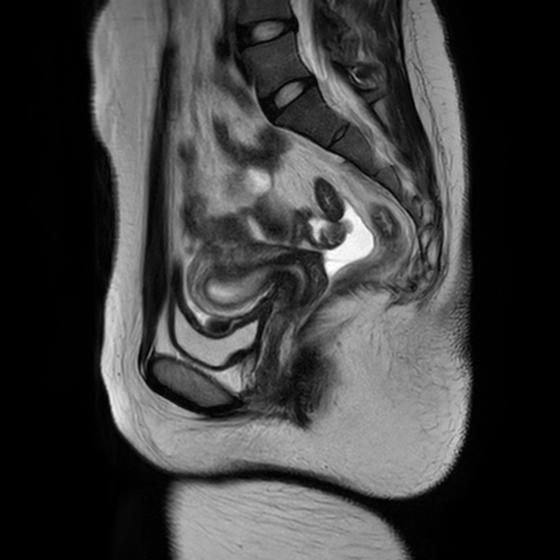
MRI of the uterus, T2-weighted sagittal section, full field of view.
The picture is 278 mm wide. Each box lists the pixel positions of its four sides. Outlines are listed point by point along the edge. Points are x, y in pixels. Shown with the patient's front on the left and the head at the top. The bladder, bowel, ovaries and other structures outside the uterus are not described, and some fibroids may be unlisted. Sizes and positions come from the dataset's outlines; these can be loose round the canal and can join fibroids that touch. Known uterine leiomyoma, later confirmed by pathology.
Findings: This image runs through the endometrial and endocervical canals. The uterus is anteverted. Two fibroids are recorded on this image. Fibroid 1: 8 x 6 mm, intramural, in the posterior body just below the fundus. Fibroid 2: 7 x 6 mm, intramural/subserosal, at the posterior isthmus. Endometrial thickness is about 10 mm here.
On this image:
- Whole uterus: box left=187, top=238, right=327, bottom=315
- Endometrial and endocervical canal: outline (273, 264) (300, 265) (303, 268) (307, 277) (307, 284) (300, 300) (296, 305) (294, 304) (294, 297) (298, 287) (298, 279) (297, 276) (289, 270) (270, 273) (266, 277) (264, 284) (260, 289) (240, 301) (215, 302) (206, 293) (205, 285) (210, 279) (231, 281) (253, 270)
- Fibroid 1: box left=208, top=244, right=222, bottom=254
- Fibroid 2: box left=251, top=243, right=263, bottom=252
Impression: Multiple uterine fibroids, the largest 8 x 6 mm in this plane.